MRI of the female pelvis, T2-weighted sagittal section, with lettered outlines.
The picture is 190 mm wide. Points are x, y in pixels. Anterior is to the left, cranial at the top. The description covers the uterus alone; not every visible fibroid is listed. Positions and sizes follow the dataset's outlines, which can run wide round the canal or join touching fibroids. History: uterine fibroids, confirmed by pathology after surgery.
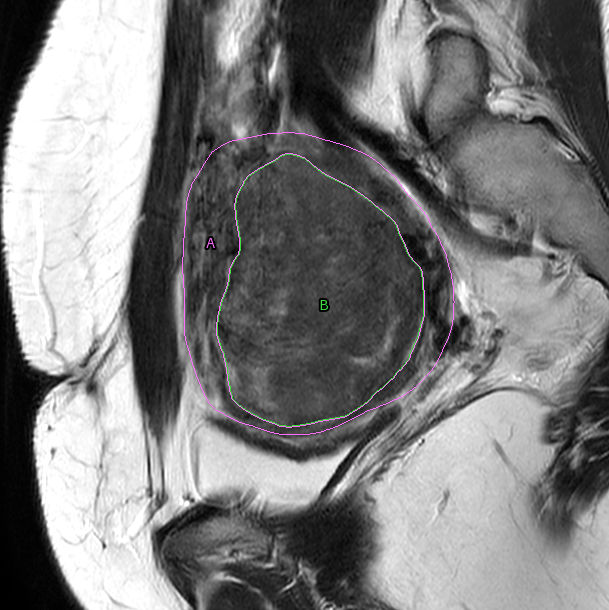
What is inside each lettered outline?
A: myometrium
B: fibroid
Level: through the lateral part of the uterus, away from the endometrium. There is an 85 x 65 mm fibroid. It is about isointense to the myometrium on T2.